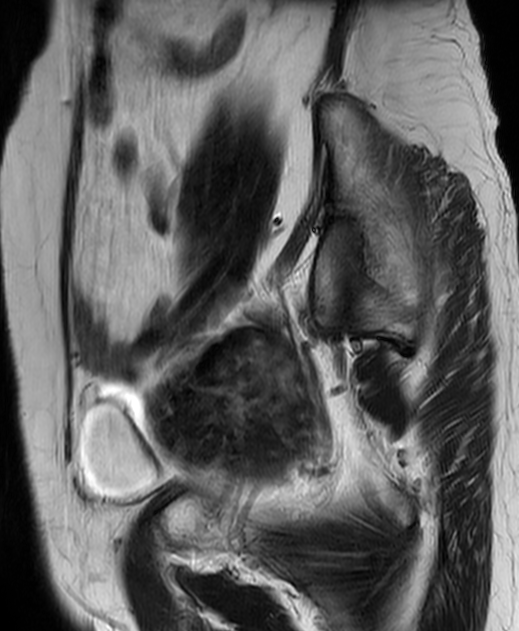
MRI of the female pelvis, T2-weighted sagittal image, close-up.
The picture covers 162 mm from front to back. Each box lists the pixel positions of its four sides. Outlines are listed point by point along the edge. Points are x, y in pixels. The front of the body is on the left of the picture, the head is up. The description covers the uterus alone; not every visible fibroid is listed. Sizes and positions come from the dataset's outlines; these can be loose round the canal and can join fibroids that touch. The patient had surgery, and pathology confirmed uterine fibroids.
Findings: The slice passes through fibroid tissue at the edge of the uterus. A leiomyoma measures 59 x 55 mm. It has heterogeneous T2 signal.
Structures:
- Leiomyoma: outline (264, 324) (300, 338) (321, 365) (328, 386) (324, 450) (290, 476) (207, 482) (184, 469) (155, 435) (150, 380) (196, 339)
Impression: Uterine leiomyoma, 59 x 55 mm in this plane.